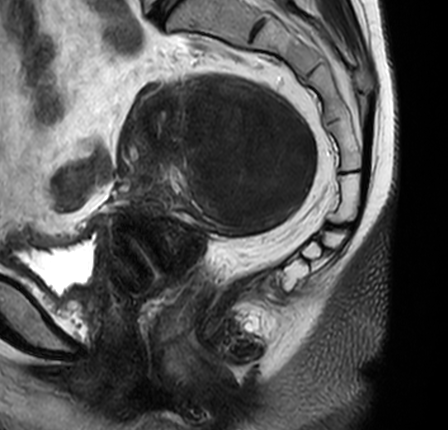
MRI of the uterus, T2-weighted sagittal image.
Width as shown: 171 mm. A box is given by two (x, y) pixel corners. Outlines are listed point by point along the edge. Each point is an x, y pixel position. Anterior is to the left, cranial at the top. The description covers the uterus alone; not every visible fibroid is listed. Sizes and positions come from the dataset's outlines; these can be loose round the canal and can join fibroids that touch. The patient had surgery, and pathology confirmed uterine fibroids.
The plane lies through the endocervical canal and the edge of the endometrial canal. There is a 63 x 56 mm fibroid in the posterior body.